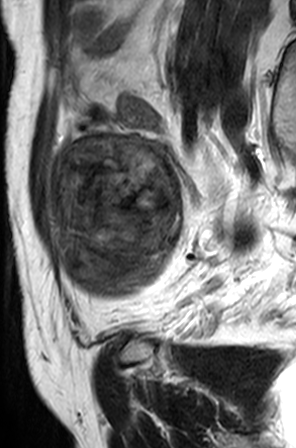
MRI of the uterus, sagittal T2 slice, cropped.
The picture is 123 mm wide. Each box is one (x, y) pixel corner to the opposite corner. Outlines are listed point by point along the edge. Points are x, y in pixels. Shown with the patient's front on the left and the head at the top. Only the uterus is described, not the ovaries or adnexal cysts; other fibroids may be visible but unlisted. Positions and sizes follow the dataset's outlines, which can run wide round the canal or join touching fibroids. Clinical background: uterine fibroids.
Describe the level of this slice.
This image runs through the lateral part of the uterus, away from the endometrium.
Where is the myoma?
Box (52, 142) to (176, 280).
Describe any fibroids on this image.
There is a 63 x 56 mm intramural/subserosal myoma. It bulges the serosal contour.